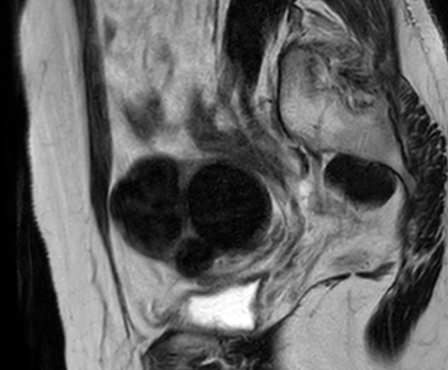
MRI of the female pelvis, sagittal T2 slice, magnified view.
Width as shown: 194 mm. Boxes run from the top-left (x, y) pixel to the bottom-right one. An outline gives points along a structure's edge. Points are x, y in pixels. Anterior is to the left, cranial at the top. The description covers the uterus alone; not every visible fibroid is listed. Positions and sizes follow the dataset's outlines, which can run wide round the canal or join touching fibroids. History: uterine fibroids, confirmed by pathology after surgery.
The plane lies through the lateral part of the uterus, away from the endometrium. Two myomas are recorded on this image. Myoma 1: 54 x 41 mm, intramural/subserosal. Myoma 2: 44 x 33 mm, intramural/subserosal. Both are T2 hypointense to the myometrium. Myoma 1 lies mostly within the myometrium and has a subserosal part.
[{"name": "whole uterus", "at": "outline 159,154 184,161 229,158 257,172 273,190 284,217 274,243 236,271 197,277 127,245 112,221 110,190 140,158"}, {"name": "myoma 1", "at": "outline 222,161 260,179 271,200 268,228 252,251 225,251 213,258 208,272 189,277 177,268 177,252 185,239 198,235 188,203 191,181"}, {"name": "myoma 2", "at": "outline 146,160 173,161 180,176 183,226 164,259 141,251 110,210 113,189"}]